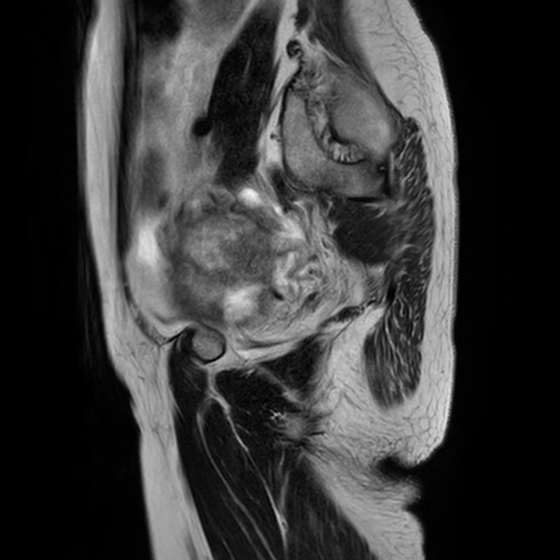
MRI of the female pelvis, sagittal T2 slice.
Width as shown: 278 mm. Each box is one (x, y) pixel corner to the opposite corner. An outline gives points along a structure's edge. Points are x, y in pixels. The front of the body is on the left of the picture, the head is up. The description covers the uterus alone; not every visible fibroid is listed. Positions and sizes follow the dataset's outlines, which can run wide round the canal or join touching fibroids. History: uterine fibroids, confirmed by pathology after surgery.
This image runs through the lateral part of the uterus. This slice shows at least two fibroids. Fibroid 1: 3.6 x 2.8 cm, intermediate T2 signal. Fibroid 2: 2.4 x 1.7 cm, intramural.
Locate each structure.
The whole uterus occupies outline 219,206 263,212 282,231 271,304 266,315 252,323 226,324 189,314 174,295 173,228 190,212.
Fibroid 1 is seen at outline 215,214 241,216 252,224 252,228 241,231 234,239 225,239 219,242 219,249 227,267 205,269 186,252 184,248 185,235 189,226 207,216.
Fibroid 2 occupies outline 238,282 253,282 259,285 258,304 250,314 244,317 227,319 224,315 225,295 227,290.